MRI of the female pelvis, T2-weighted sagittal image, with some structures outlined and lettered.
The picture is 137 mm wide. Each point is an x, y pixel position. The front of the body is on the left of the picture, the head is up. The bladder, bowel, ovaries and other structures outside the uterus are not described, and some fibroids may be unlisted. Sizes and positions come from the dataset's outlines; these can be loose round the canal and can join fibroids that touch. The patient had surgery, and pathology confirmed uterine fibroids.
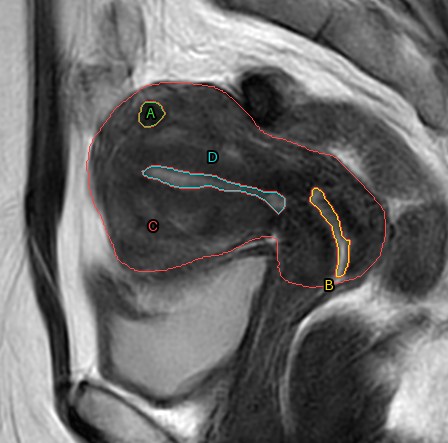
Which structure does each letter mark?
A: fibroid
B: endocervical canal
C: myometrium and cervical stroma
D: endometrium
The slice passes along the endocervical canal and up the endometrial canal. There is an 8 x 8 mm intramural fibroid at the posterior fundus at (151, 113). Endometrial thickness is about 5 mm here.